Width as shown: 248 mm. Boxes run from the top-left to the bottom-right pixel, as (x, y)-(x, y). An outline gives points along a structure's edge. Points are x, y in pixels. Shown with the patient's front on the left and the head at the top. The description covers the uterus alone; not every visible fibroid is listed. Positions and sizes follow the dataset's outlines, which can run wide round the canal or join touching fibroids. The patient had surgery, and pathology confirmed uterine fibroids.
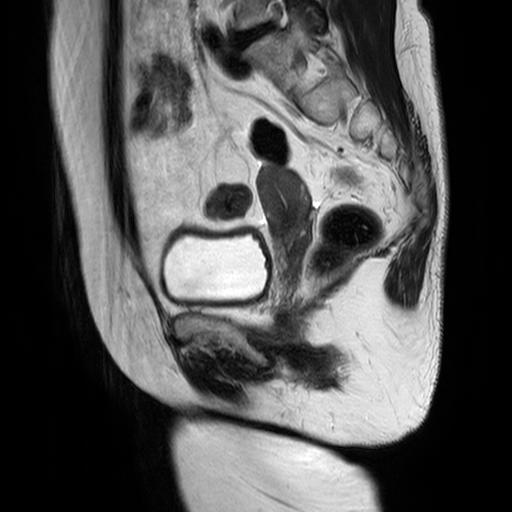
MRI of the pelvis, T2-weighted sagittal image, whole slice.
The slice passes through the myometrium, at the margin of the endometrial canal.
The whole uterus lies at box (256, 166)-(309, 241).
Endometrium: outline (277, 186) (280, 191) (280, 193) (282, 197) (286, 202) (287, 208) (286, 208) (285, 203) (280, 195) (280, 193) (277, 188).